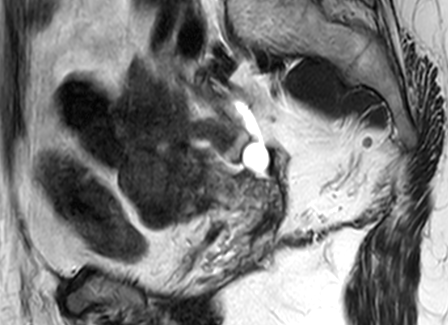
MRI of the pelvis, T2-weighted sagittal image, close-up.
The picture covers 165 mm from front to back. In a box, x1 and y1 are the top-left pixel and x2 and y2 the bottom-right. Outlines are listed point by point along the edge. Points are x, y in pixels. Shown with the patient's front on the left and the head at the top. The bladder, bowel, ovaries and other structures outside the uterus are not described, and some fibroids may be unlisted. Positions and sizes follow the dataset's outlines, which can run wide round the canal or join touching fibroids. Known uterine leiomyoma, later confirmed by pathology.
This image runs through the lateral part of the uterus. A 12 x 9 mm intramural/subserosal fibroid is seen. It lies mostly within the myometrium and has a subserosal part. It is hypointense to the myometrium on T2.
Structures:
- Uterus with any fibroids: box x1=118 y1=143 x2=202 y2=230
- Fibroid: box x1=139 y1=201 x2=169 y2=227